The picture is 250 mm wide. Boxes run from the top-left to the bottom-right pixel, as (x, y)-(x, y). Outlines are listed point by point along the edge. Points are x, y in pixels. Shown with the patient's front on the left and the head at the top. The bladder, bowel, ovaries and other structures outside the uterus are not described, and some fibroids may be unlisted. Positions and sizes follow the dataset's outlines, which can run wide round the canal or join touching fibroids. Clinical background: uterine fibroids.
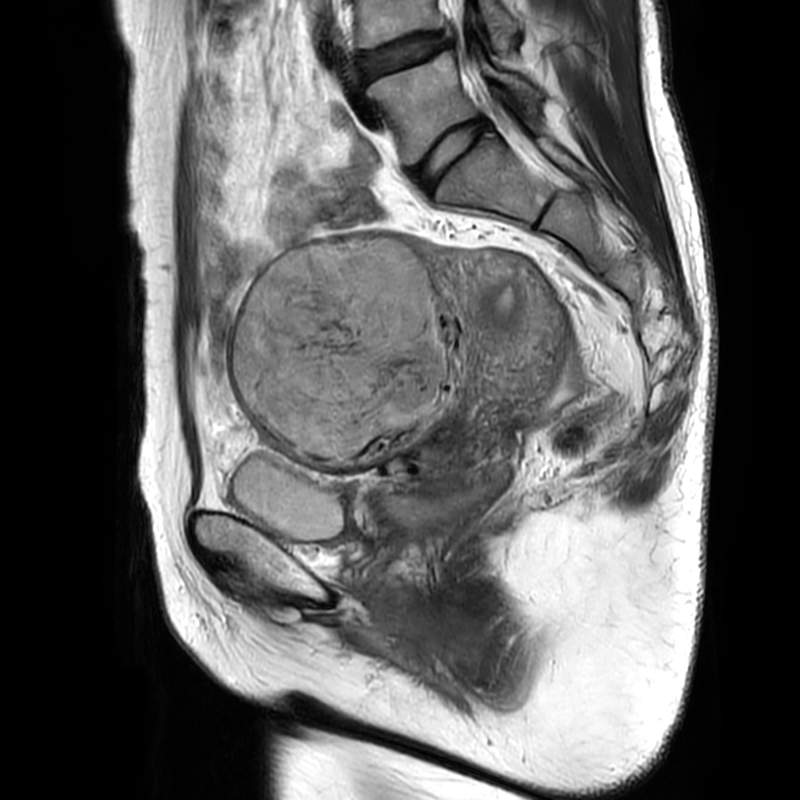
MRI of the female pelvis, T2-weighted sagittal image, whole slice.
Findings: The slice passes through the myometrium, at the margin of the endometrial canal. A 7.4 x 7.0 cm intramural/subserosal leiomyoma is seen in the anterior uterine body. It bulges the serosal contour.
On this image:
- Uterus with any fibroids: box (226, 229)-(565, 537)
- Endometrial canal: box (499, 288)-(512, 317)
- Leiomyoma: box (233, 238)-(447, 466)
Impression: Intramural/subserosal uterine leiomyoma, 7.4 x 7.0 cm in this plane.